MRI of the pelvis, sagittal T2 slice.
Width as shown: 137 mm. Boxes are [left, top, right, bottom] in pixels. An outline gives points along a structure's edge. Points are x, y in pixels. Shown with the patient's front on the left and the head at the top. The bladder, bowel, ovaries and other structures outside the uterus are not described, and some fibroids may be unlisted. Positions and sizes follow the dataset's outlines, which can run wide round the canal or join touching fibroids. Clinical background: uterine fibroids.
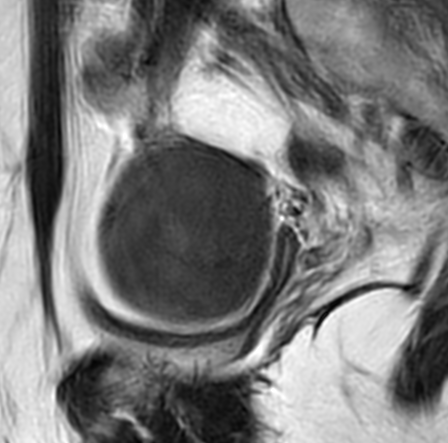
The slice passes through a fibroid, away from the endometrium. There is a 60 x 58 mm leiomyoma.
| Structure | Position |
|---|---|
| leiomyoma | outline 195,146 262,165 272,206 269,262 238,313 207,323 153,320 113,289 97,220 129,157 |